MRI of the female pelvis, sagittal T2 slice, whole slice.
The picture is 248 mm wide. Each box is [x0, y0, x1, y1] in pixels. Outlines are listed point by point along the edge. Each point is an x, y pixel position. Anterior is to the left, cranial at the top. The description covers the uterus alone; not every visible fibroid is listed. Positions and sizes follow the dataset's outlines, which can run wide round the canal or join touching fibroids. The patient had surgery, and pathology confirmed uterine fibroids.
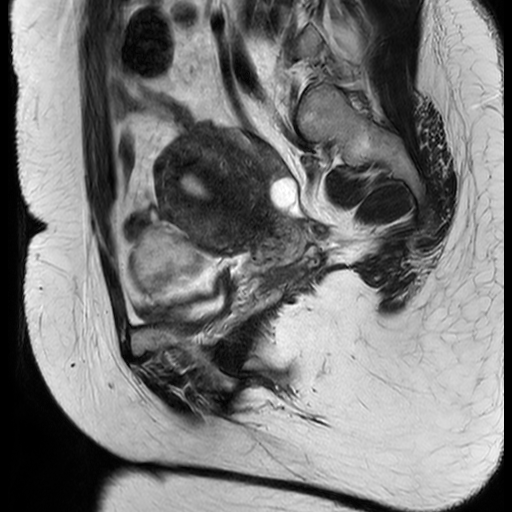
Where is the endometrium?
Box [180, 173, 214, 200].
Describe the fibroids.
At least two leiomyomas are seen. Leiomyoma 1 at (219, 232): 20 x 14 mm, intramural, in the anterior uterine body. Leiomyoma 2 at (158, 168): 8 x 6 mm, intramural/subserosal, at the fundus. The distance from leiomyoma 1 to the endometrium is 9 mm.
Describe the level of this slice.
Level: through the body of the uterus and its endometrium.